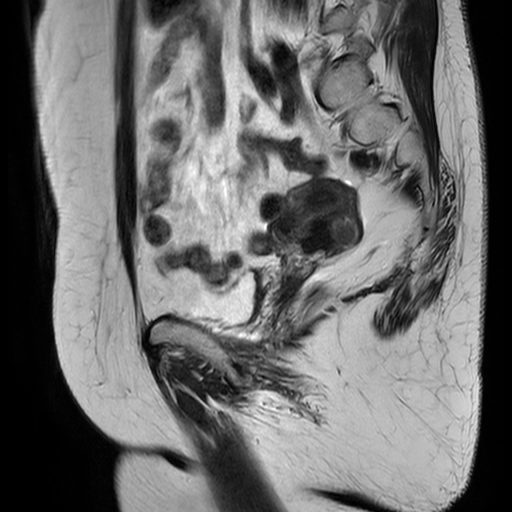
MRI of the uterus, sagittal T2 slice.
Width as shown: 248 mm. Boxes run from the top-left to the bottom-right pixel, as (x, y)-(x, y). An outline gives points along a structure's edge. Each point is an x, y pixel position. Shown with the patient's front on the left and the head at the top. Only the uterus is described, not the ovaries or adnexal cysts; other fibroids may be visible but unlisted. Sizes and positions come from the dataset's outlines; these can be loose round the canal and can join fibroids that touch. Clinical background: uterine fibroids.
This image runs through the myometrium, at the margin of the endometrial canal. This slice shows at least three myomas. Myoma 1: 18 x 16 mm, low in the posterior body, near the isthmus, T2 hypointense to the myometrium. Myoma 2: 13 x 11 mm, intramural, in the posterior body just below the fundus, T2 isointense to the myometrium. Myoma 3: 13 x 11 mm, intramural/subserosal, T2 hypointense to the myometrium. This slice cuts myoma 1 off-center.
The uterus with any fibroids is seen at box (270, 177)-(363, 257).
The endometrium lies at box (319, 196)-(326, 199).
Myoma 1 is seen at box (301, 219)-(334, 252).
Myoma 2: box (334, 218)-(355, 243).
Myoma 3 is seen at box (270, 214)-(296, 235).